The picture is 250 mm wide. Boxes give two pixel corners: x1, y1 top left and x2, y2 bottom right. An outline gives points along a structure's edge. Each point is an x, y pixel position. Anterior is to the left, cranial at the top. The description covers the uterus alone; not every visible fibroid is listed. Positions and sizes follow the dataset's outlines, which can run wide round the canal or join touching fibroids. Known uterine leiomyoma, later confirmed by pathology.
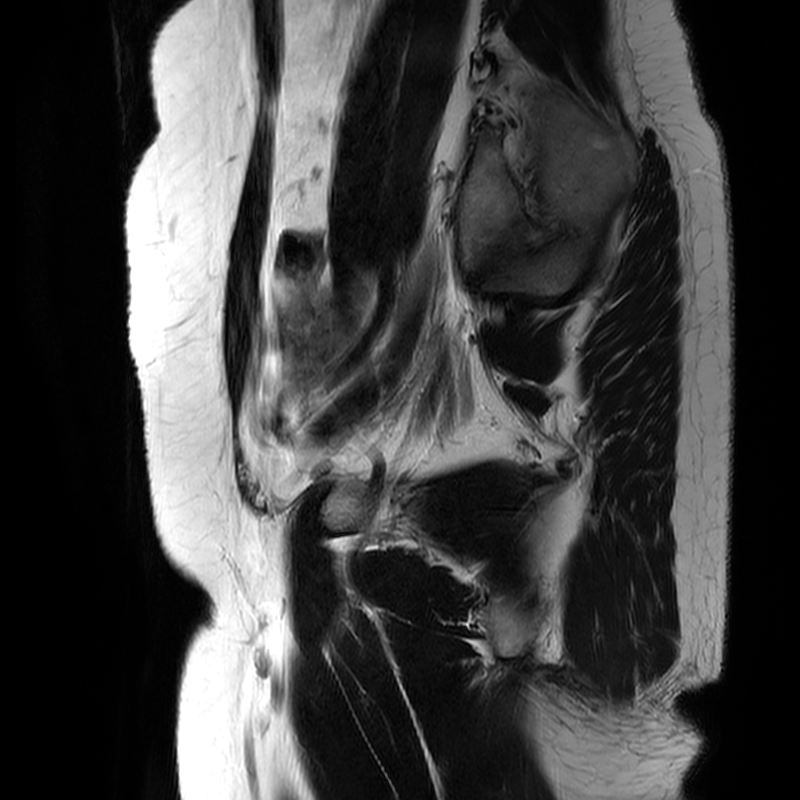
MRI of the uterus, sagittal T2-weighted image, whole slice.
Level: through the lateral part of the uterus, away from the endometrium.
On this image:
- Whole uterus: outline 300,284 334,289 360,310 376,375 362,411 345,416 323,409 303,399 286,376 280,310